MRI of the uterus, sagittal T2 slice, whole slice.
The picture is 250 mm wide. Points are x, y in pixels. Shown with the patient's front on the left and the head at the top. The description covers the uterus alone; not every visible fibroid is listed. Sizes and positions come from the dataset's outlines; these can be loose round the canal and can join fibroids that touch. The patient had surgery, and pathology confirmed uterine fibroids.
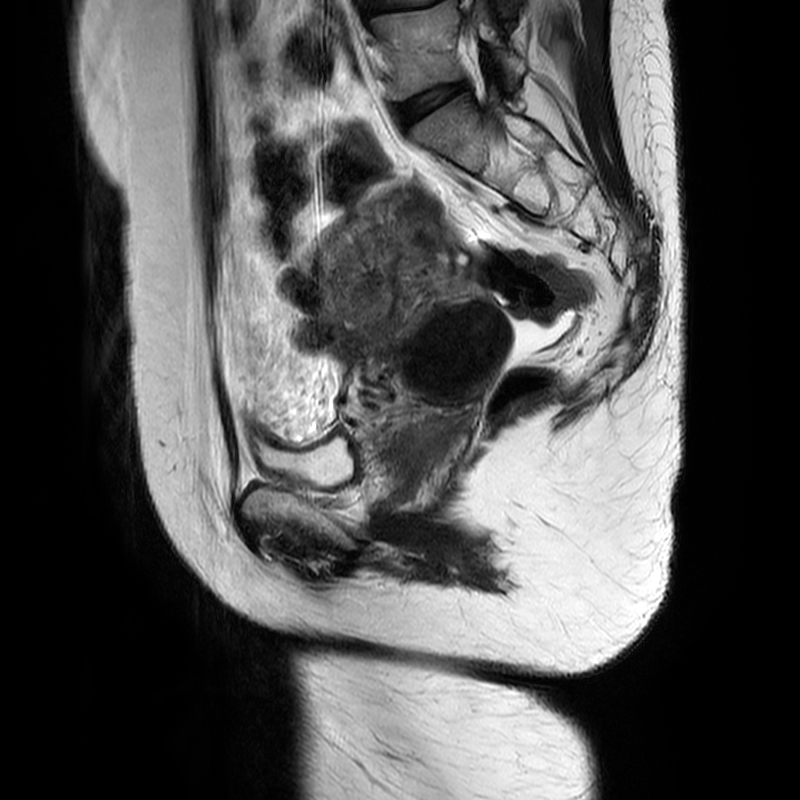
The slice passes through the lateral part of the uterus. At least three fibroids are seen. Fibroid 1 at (451, 356): 39 x 30 mm, subserosal, T2 hypointense to the myometrium. Fibroid 2 at (360, 290): 14 x 9 mm, intramural. Fibroid 3 at (315, 335): 12 x 10 mm, intramural/subserosal. Fibroid 1 is mostly exophytic.